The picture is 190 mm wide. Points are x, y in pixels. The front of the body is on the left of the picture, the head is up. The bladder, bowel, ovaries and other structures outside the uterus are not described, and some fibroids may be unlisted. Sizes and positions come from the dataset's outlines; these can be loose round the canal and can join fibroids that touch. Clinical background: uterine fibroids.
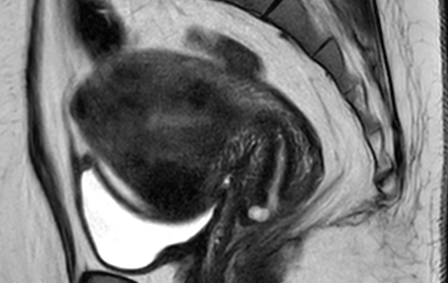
MRI of the uterus, sagittal T2 slice.
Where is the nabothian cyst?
(255, 211).
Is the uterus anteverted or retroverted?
Anteverted uterus.
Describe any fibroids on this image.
This slice shows at least five myomas. Myoma 1 at (173, 193): 41 x 30 mm, intramural/subserosal, high in the anterior body, near the fundus, T2 hypointense to the myometrium. Myoma 2 at (83, 107): 15 x 13 mm, intramural/subserosal, in the posterior fundus. Myoma 3 at (200, 93): 11 x 9 mm, in the posterior body, T2 hypointense to the myometrium. Myoma 4 at (134, 100): 10 x 7 mm, at the posterior fundus. Myoma 5 at (124, 72): 12 x 5 mm, in the posterior fundus. Myoma 1 bulges the serosal contour.
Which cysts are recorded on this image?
A 10 mm nabothian cyst is seen.